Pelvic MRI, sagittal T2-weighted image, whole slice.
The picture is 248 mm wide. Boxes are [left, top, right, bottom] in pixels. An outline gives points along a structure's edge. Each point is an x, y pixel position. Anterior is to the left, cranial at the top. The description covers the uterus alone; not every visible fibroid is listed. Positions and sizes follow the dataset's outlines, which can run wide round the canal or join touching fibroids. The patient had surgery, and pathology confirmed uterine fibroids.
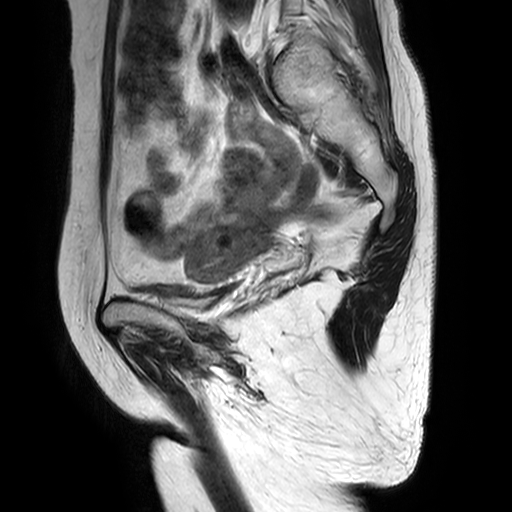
Findings: Level: through the myometrium, at the margin of the endometrial canal. An intramural fibroid at (224, 241) measures 8 x 7 mm.
Impression: Intramural uterine fibroid, 8 x 7 mm in this plane.